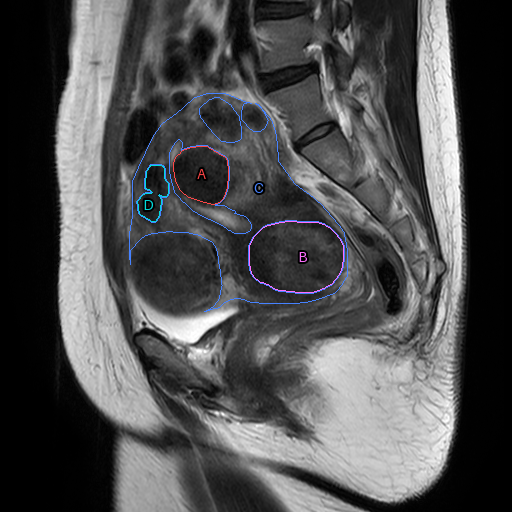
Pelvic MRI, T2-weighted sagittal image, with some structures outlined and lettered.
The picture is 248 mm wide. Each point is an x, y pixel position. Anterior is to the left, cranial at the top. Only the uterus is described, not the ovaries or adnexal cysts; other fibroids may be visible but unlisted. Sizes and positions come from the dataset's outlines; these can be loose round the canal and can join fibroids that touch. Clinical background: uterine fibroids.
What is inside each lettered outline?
A: myoma 3
B: myoma 2
C: myometrium
D: myoma 5
The plane lies through the endometrial canal. Six myomas are recorded on this image. Myoma 1 at (176, 273): 49 x 42 mm, intramural/subserosal, in the anterior body, T2 hypointense to the myometrium. Myoma 2 at (303, 257): 47 x 38 mm, T2 isointense to the myometrium. Myoma 3 at (202, 174): 31 x 28 mm, submucosal, T2 hypointense to the myometrium. Myoma 4 at (219, 116): 25 x 17 mm, intramural, in the posterior fundus, T2 hypointense to the myometrium. Myoma 5 at (149, 205): 28 x 15 mm, in the anterior body just below the fundus, T2 hypointense to the myometrium. Myoma 6 at (252, 114): 15 x 11 mm, intramural/subserosal, high in the posterior body, near the fundus, T2 hypointense to the myometrium. Myoma 1 bulges the serosal contour.